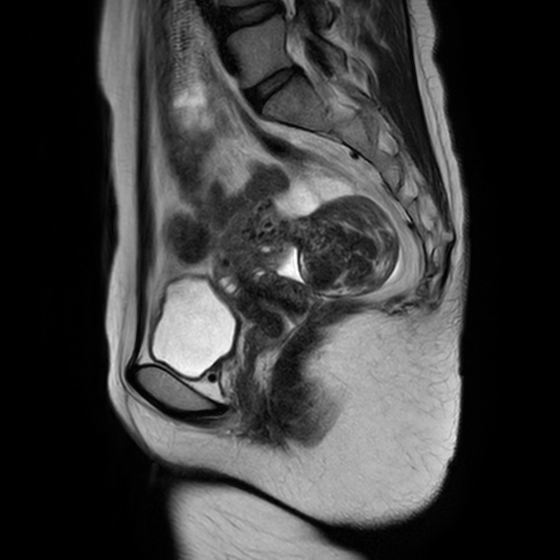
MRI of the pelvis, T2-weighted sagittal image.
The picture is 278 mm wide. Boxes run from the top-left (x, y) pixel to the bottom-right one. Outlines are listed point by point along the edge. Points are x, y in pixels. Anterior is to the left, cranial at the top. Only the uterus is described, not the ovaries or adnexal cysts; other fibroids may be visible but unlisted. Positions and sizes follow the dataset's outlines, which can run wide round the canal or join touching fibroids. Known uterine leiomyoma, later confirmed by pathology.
Findings: The plane lies through the endocervical canal, with the endometrium out of plane. There is a 5.7 x 5.4 cm subserosal myoma. It is heterogeneous on T2, with areas of lower and higher signal.
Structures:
- Uterus with any fibroids: box (213, 194) to (397, 338)
- Endocervical canal: outline 259,297 274,305 285,306 292,324 287,327 277,313 270,312 258,304 257,299
- Myoma: box (291, 194) to (397, 294)
Impression: Subserosal uterine myoma, 5.7 x 5.4 cm in this plane.